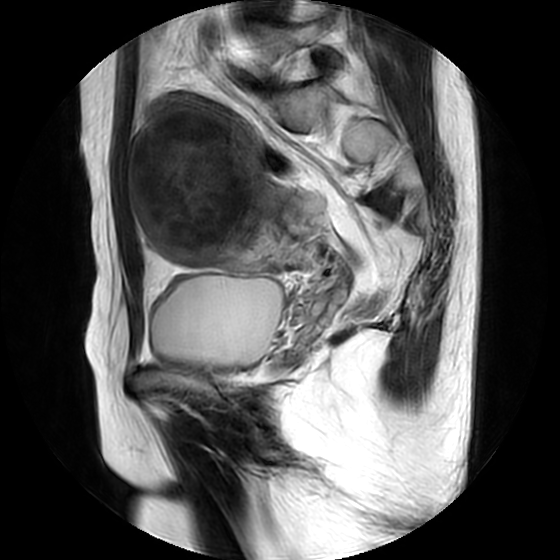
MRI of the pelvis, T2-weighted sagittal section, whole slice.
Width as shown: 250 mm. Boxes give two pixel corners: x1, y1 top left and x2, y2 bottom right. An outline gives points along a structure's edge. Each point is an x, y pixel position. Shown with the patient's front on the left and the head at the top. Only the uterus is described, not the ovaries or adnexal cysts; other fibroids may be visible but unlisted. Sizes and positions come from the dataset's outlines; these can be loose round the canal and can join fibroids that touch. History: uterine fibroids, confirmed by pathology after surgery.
The plane lies through the lateral part of the uterus. An intramural/subserosal fibroid measures 62 x 54 mm. On T2 it is hypointense relative to the myometrium.
The uterus with any fibroids occupies outline 174,104 206,108 234,122 272,180 323,196 323,248 314,268 266,272 185,267 149,248 132,206 131,144 153,115.
The fibroid lies at outline 180,112 207,115 226,125 250,176 241,222 223,240 200,248 165,244 156,237 131,188 136,139 148,125.